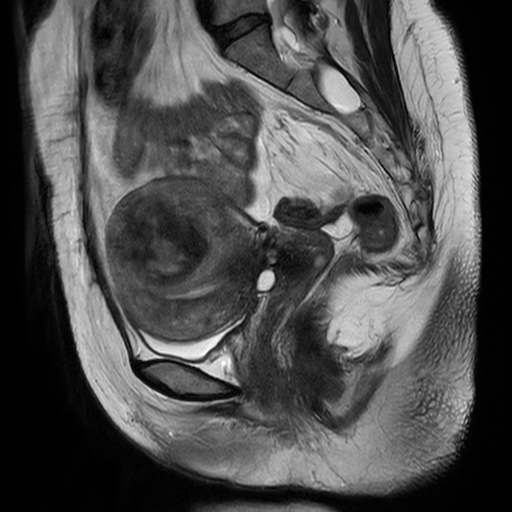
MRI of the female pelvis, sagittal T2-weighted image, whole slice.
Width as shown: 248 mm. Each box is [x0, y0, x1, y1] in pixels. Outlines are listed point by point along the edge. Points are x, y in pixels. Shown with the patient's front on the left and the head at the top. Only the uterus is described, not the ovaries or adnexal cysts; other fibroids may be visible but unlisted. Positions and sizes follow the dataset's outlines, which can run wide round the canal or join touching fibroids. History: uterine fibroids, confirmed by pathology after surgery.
The slice passes through the endometrial canal. A 4.5 x 4.0 cm intramural fibroid is seen in the posterior body just below the fundus. The distance from it to the endometrium is 5 mm. On T2 it is hypointense relative to the myometrium. At least two nabothian cysts are seen, the largest 1.2 cm.
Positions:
- Uterus: box [107, 177, 329, 339]
- Endometrial canal: outline 204,285 210,285 211,286 214,285 211,290 195,297 184,297 183,296 167,297 166,296 181,295
- Fibroid: box [122, 196, 207, 285]
- Nabothian cyst 1: box [258, 269, 274, 290]
- Nabothian cyst 2: box [315, 255, 323, 266]